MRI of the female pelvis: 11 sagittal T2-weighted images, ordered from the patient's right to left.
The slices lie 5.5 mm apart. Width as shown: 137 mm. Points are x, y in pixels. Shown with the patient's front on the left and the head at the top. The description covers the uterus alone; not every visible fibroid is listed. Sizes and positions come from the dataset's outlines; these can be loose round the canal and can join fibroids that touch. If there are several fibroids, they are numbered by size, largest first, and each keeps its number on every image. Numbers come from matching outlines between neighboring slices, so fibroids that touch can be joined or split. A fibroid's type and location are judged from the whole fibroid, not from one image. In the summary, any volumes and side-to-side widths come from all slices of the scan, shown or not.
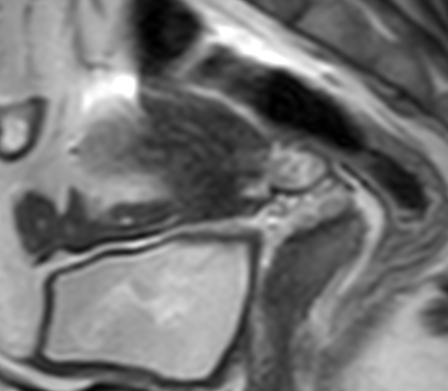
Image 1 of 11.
The plane lies through the right lateral part of the uterus.
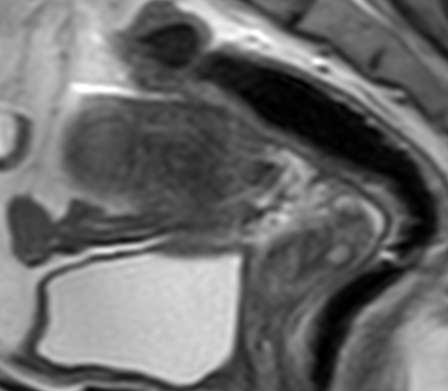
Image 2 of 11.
Level: through the right lateral part of the uterus, away from the endometrium. There is a 1.9 x 1.8 cm leiomyoma in the posterior fundus at (104, 148).
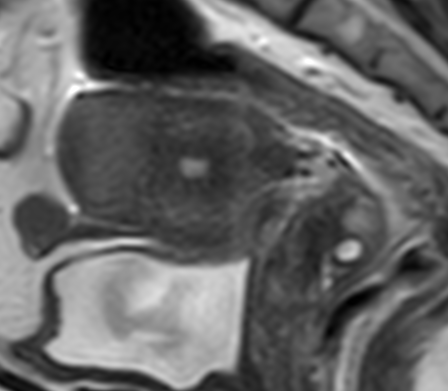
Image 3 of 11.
The plane lies along the endocervical canal and up the endometrial canal. An intramural/subserosal leiomyoma in the posterior fundus measures 3.6 x 2.6 cm. There is a nabothian cyst of 9 mm.
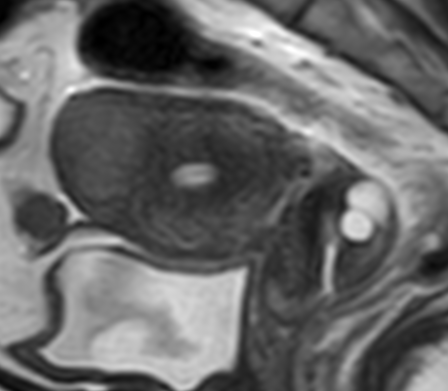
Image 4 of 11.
Level: along the endocervical canal and up the endometrial canal. There is a 3.4 x 2.8 cm intramural/subserosal leiomyoma in the posterior fundus. A 2.3 cm nabothian cyst is seen.
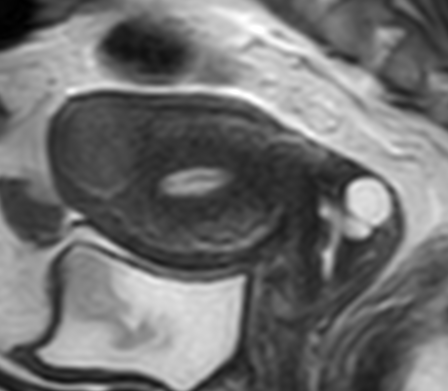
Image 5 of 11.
The slice passes along the endocervical canal and up the endometrial canal. In this plane the uterus measures 11.3 x 5.5 cm, leiomyomas included. An intramural/subserosal leiomyoma at the posterior fundus measures 3.1 x 2.4 cm. A 1.6 cm nabothian cyst is seen.
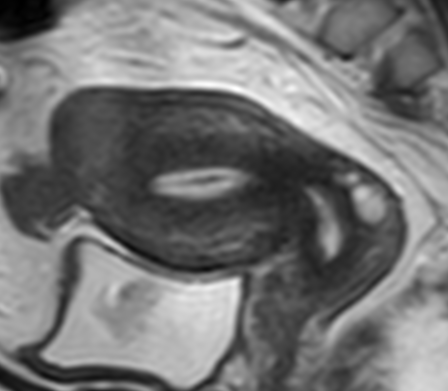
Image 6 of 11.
The slice passes along the endocervical canal and up the endometrial canal. An intramural/subserosal leiomyoma at the posterior fundus at (97, 129) measures 2.5 x 2.3 cm. At least two nabothian cysts are seen, the largest 1.3 cm.
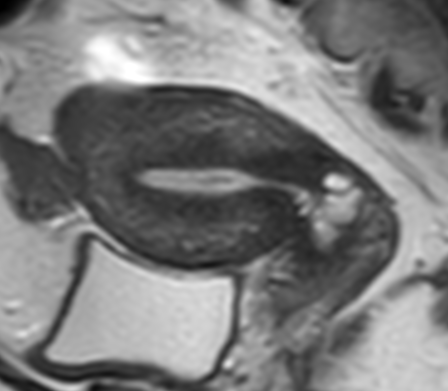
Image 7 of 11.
Level: through the endometrial canal. An intramural/subserosal leiomyoma at the posterior fundus at (89, 116) measures 2.8 x 2.0 cm. There is a nabothian cyst of 10 mm.
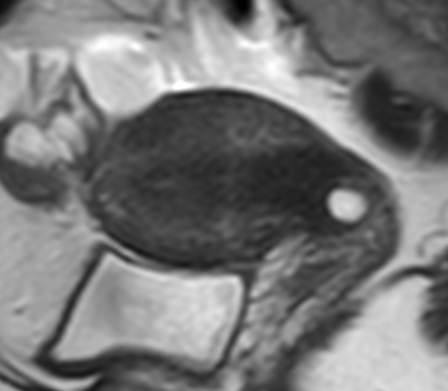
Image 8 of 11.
This image runs through the edge of the endometrial canal. A 1.3 cm nabothian cyst is seen.
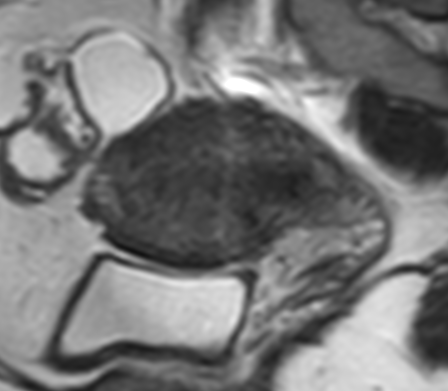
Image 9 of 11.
This image runs through the left lateral part of the uterus.
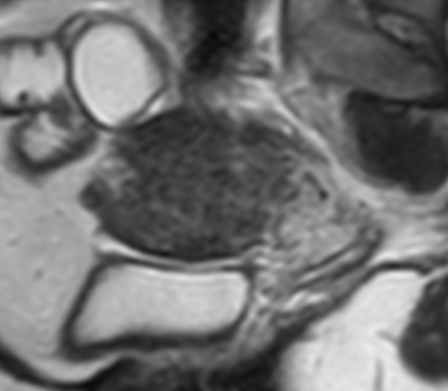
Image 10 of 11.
This image runs through the left lateral part of the uterus.
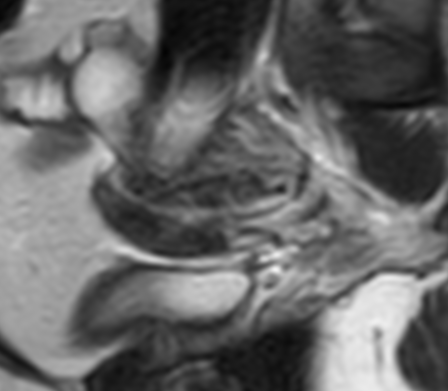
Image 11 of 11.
The slice passes through the left lateral part of the uterus, away from the endometrium.
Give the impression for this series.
Anteverted uterus. With any fibroids the uterus measures about 11.3 x 5.5 x 6.0 cm (two sagittal diameters x width) and 180 mL. A single leiomyoma is recorded. The leiomyoma (image 3): 3.6 x 2.6 x 3.3 cm, intramural/subserosal, in the posterior fundus. Nabothian cysts measure up to 2.3 cm. The diagnosis of leiomyoma was confirmed by pathology.